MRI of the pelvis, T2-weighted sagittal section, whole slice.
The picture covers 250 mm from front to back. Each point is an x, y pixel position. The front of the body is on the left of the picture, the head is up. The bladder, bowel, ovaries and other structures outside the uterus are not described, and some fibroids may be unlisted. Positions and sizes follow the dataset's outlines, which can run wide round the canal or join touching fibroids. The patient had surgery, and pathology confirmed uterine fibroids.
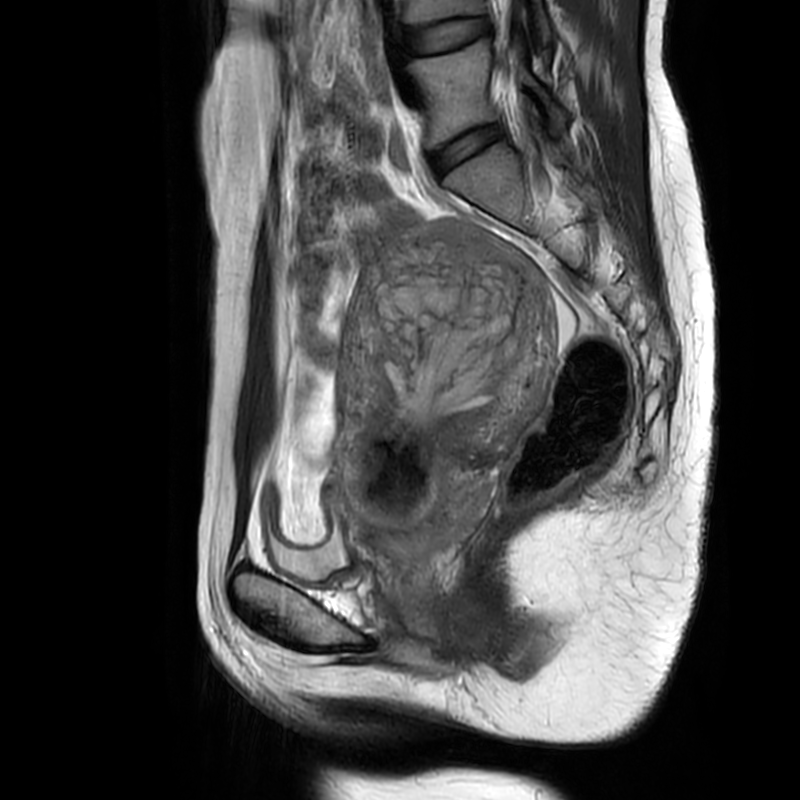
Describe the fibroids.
There is an 89 x 53 mm fibroid. It has heterogeneous T2 signal.
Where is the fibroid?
(451, 325).
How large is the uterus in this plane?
The uterus is 106 x 67 mm on this image, fibroids included.
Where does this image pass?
The plane lies along the endocervical canal and up the endometrial canal.